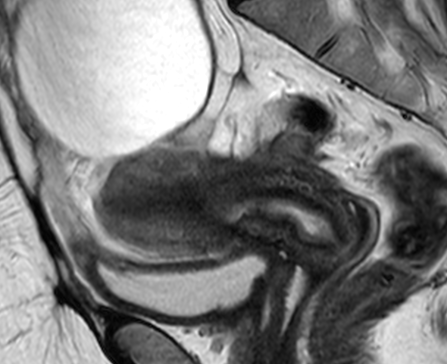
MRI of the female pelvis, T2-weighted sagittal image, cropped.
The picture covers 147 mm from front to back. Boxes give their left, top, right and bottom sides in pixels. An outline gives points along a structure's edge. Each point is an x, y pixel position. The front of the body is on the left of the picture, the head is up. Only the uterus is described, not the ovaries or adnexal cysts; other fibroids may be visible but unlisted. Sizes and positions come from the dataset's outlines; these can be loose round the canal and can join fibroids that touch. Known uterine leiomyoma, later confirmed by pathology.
The slice passes along the endocervical canal and up the endometrial canal.
Uterus: outline (152, 147) (199, 152) (210, 162) (285, 162) (316, 172) (352, 208) (355, 244) (328, 265) (310, 265) (250, 238) (216, 255) (158, 256) (130, 247) (110, 233) (94, 203) (119, 159).
Endometrial and endocervical canal: outline (258, 197) (268, 197) (322, 215) (340, 238) (341, 247) (331, 241) (315, 247) (307, 246) (297, 237) (296, 228) (288, 219) (263, 219) (249, 210) (235, 222) (219, 218) (222, 212).